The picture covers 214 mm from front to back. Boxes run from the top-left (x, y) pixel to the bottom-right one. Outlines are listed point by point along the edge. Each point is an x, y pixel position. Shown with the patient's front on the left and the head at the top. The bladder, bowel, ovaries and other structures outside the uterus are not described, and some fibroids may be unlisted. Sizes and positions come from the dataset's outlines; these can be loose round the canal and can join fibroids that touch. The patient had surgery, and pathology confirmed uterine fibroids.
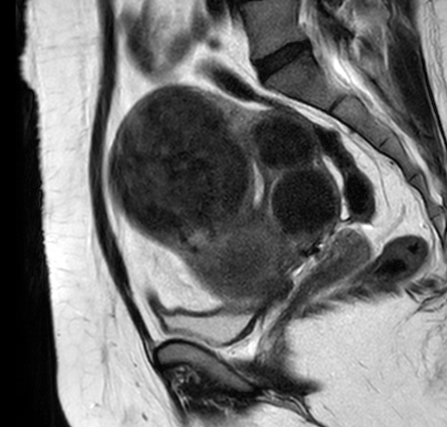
MRI of the uterus, sagittal T2 slice.
Level: through the body of the uterus and its endometrium. This slice shows at least four fibroids. Fibroid 1: 76 x 68 mm, transmural (submucosal/subserosal), in the fundus, T2 hypointense to the myometrium. Fibroid 2: 32 x 31 mm, in the posterior uterine body, T2 hypointense to the myometrium. Fibroid 3: 32 x 25 mm, at the posterior fundus, T2 hypointense to the myometrium. Fibroid 4: 23 x 20 mm, intramural, in the anterior uterine body. Fibroid 1 spans the myometrium from the endometrium to the serosa.
The whole uterus lies at outline 175,84 246,109 293,111 314,133 341,198 337,218 319,249 292,271 289,293 270,306 256,311 225,305 179,255 132,229 119,206 109,163 115,135 138,101.
The endometrium lies at outline 252,160 262,177 262,191 259,204 256,210 252,211 254,202 254,178 251,165.
Fibroid 1 occupies outline 177,84 207,98 227,117 247,165 248,183 234,216 219,229 201,238 157,240 128,224 118,203 109,154 127,112 149,92.
Fibroid 2: outline 299,171 320,173 334,193 332,217 322,225 300,233 289,232 281,226 275,218 271,203 278,180.
Fibroid 3: outline 272,116 291,120 306,130 312,152 309,160 286,167 262,161 252,130 255,124.
Fibroid 4 lies at outline 234,237 245,237 257,243 263,260 257,276 240,278 221,268 218,254.